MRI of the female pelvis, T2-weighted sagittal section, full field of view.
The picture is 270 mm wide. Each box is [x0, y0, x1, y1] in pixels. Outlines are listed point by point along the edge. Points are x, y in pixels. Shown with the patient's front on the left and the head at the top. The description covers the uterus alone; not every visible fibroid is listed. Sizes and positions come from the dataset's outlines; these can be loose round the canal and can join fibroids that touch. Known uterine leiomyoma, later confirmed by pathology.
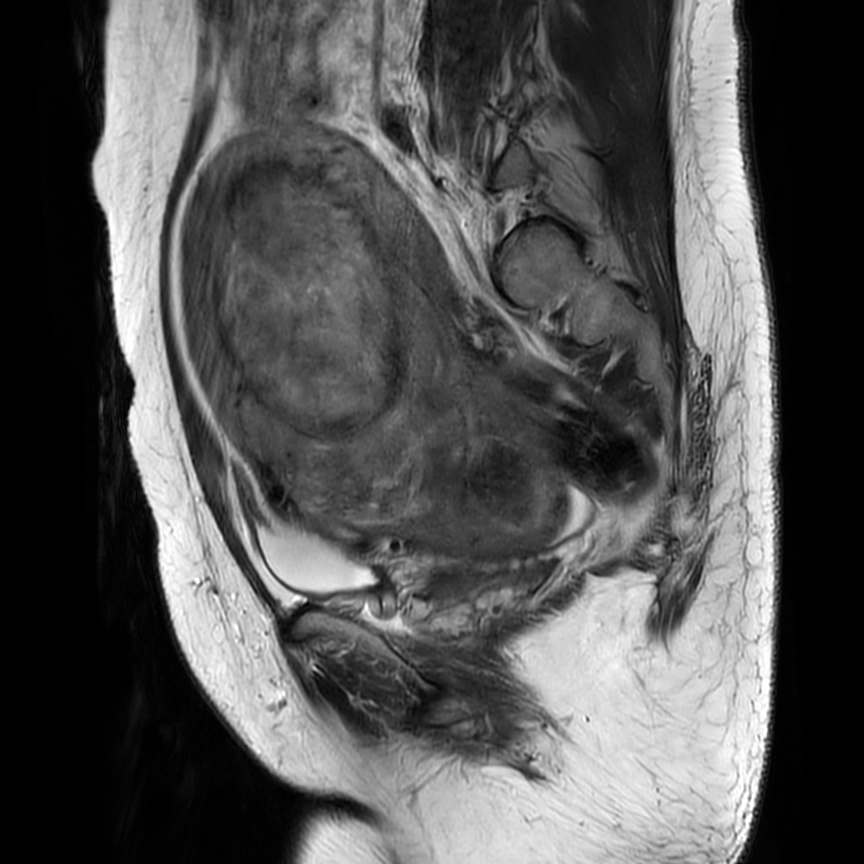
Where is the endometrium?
Outline 438,354 438,356 439,357 439,370 435,375 433,375 436,368 436,365 437,364 437,355.
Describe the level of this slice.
Level: through the edge of the endometrial canal.
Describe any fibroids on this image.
Two myomas are recorded on this image. Myoma 1 at (301, 296): 9.1 x 5.6 cm, intramural, T2 isointense to the myometrium. Myoma 2 at (502, 483): 3.0 x 1.9 cm, in the posterior body, T2 hypointense to the myometrium.